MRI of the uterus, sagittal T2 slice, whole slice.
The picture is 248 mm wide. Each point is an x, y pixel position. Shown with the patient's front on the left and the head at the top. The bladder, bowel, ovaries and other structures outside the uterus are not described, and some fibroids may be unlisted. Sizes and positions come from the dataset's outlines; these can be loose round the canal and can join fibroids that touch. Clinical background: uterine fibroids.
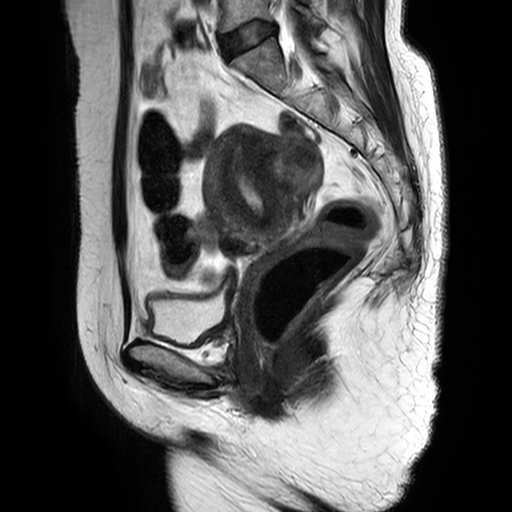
The plane lies through the body of the uterus and its endometrium. Two myomas are recorded on this image. Myoma 1 at (301, 165): 2.9 x 2.3 cm, intramural/subserosal, in the posterior uterine body, heterogeneous T2 signal. Myoma 2 at (231, 246): 1.6 x 1.0 cm, in the anterior isthmus, T2 hypointense to the myometrium. Myoma 1 bulges the serosal contour. Endometrial thickness is about 6 mm here.